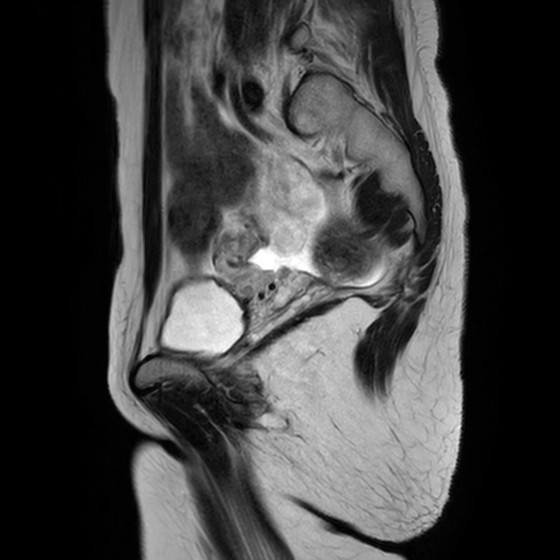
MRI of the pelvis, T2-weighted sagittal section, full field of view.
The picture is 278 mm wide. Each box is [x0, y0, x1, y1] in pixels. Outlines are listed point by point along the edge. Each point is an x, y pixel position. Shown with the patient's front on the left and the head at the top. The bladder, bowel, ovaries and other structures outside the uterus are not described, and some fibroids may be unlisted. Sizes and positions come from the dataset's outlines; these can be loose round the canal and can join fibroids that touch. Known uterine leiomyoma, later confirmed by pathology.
Findings: This image runs through fibroid tissue at the edge of the uterus. A 3.4 x 3.0 cm myoma is seen. It is larger on neighboring slices. It has heterogeneous T2 signal.
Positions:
- Myoma: box [313, 219, 373, 284]
Impression: Uterine myoma, 3.4 x 3.0 cm in this plane.